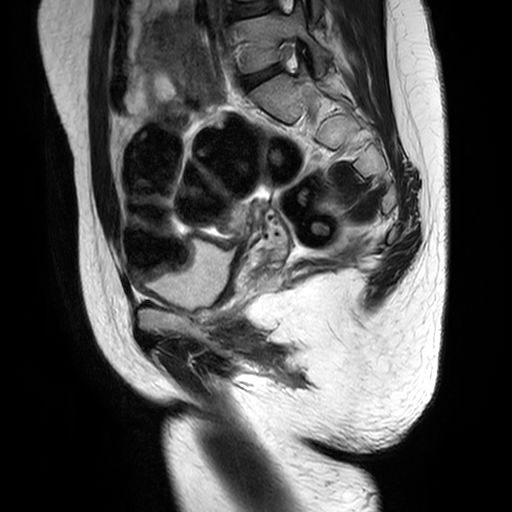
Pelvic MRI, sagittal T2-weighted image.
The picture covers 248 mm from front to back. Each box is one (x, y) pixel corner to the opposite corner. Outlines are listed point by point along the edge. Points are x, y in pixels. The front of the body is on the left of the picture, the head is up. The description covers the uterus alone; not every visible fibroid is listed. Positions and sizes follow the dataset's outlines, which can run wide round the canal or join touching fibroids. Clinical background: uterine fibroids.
This image runs through the lateral part of the uterus, away from the endometrium.
Structures:
- Uterus: box (217, 199) to (270, 235)